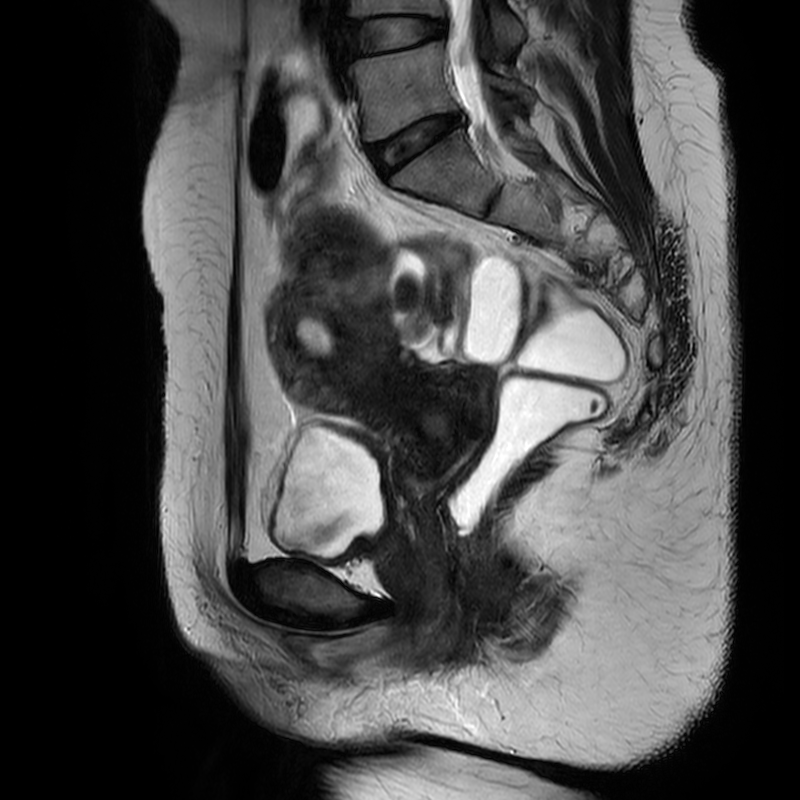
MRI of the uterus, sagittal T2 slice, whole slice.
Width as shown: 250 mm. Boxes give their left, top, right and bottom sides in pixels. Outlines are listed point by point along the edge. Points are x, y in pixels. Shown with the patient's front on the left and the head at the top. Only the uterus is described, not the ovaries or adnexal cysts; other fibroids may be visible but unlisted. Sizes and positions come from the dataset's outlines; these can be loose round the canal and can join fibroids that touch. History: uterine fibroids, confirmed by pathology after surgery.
The plane lies along the endocervical canal and up the endometrial canal. The uterus is anteverted. In this plane the uterus measures 9.3 x 6.3 cm, fibroids included. There is a 3.1 x 2.1 cm intramural/subserosal fibroid in the posterior fundus. It lies mostly within the myometrium and has a subserosal part.